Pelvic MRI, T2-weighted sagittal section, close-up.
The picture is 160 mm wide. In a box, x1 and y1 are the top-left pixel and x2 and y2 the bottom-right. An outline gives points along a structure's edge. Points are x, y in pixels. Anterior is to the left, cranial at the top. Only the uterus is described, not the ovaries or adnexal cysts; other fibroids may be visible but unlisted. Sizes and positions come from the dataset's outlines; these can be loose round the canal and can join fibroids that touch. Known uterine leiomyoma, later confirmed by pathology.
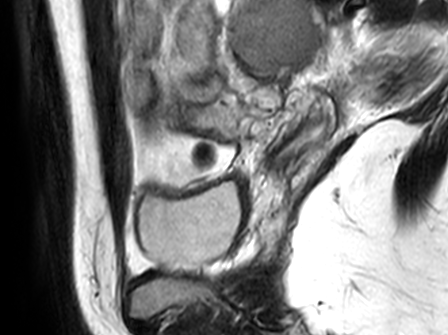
Level: through a fibroid, away from the endometrium. A fibroid measures 10 x 8 mm.
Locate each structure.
The fibroid lies at box x1=190 y1=144 x2=213 y2=168.